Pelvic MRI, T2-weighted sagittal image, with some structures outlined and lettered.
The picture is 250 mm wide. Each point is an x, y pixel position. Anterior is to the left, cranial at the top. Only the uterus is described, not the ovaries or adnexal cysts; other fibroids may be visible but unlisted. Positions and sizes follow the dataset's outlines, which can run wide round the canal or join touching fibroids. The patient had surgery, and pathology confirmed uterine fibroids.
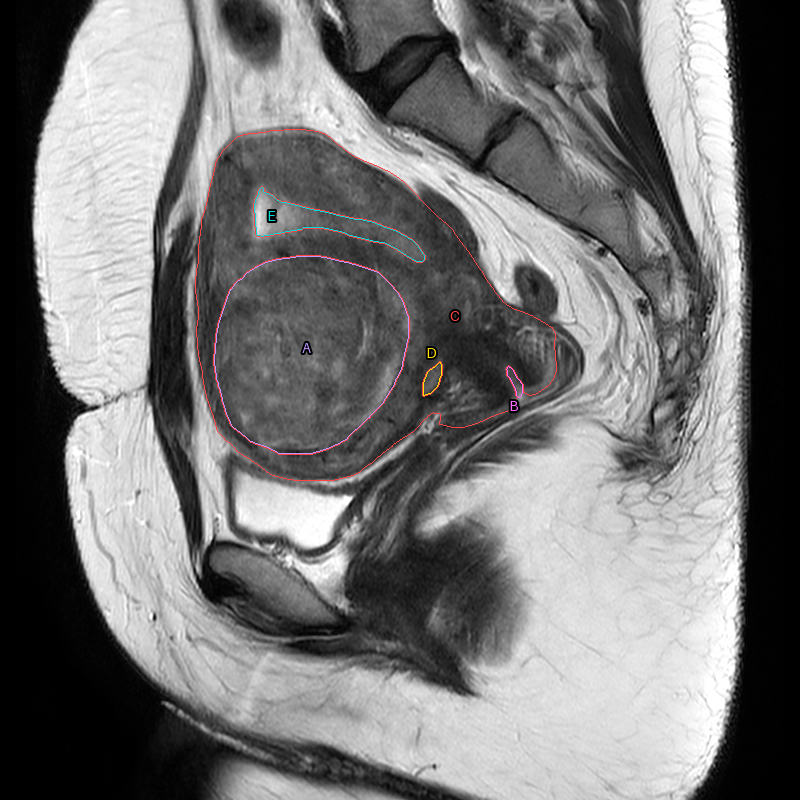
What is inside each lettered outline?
A: fibroid
B: endocervical canal
C: myometrium and cervical stroma
D: canal at the isthmus
E: endometrial canal
The slice passes along the endocervical canal and up the endometrial canal. There is a 6.7 x 6.0 cm fibroid in the anterior uterine body. It is larger on neighboring slices.